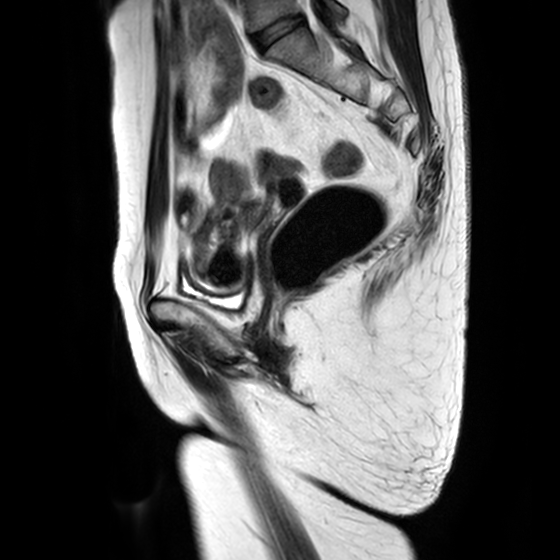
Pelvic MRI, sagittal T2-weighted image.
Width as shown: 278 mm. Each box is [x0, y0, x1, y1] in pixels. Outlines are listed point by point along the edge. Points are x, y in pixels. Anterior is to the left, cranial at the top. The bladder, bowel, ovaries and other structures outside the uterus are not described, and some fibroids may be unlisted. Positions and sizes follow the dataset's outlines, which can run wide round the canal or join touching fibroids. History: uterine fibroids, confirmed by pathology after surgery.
Level: through fibroid tissue at the edge of the uterus. A fibroid measures 16 x 14 mm. On T2 it is hypointense relative to the myometrium.
[{"name": "fibroid", "at": "outline 290,177 294,177 299,181 303,189 302,196 297,203 284,207 279,198 279,181"}]